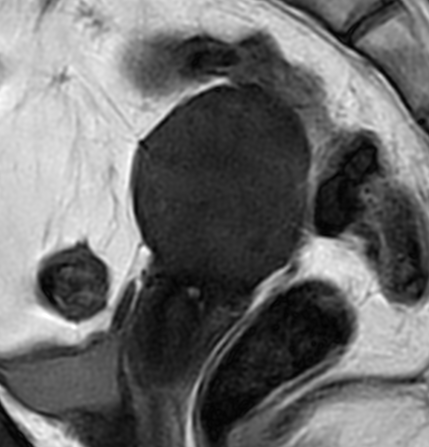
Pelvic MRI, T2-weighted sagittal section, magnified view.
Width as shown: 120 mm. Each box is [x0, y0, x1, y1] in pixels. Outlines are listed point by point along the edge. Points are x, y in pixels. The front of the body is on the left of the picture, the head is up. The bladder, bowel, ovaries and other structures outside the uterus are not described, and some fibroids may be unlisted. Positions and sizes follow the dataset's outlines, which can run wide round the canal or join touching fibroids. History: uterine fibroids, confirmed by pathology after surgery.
The plane lies through the myometrium, with the endometrium out of plane.
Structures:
- Uterus with any fibroids: outline 227,85 268,88 299,114 307,144 303,226 280,267 211,310 184,379 146,386 127,348 152,261 136,211 133,153 179,104